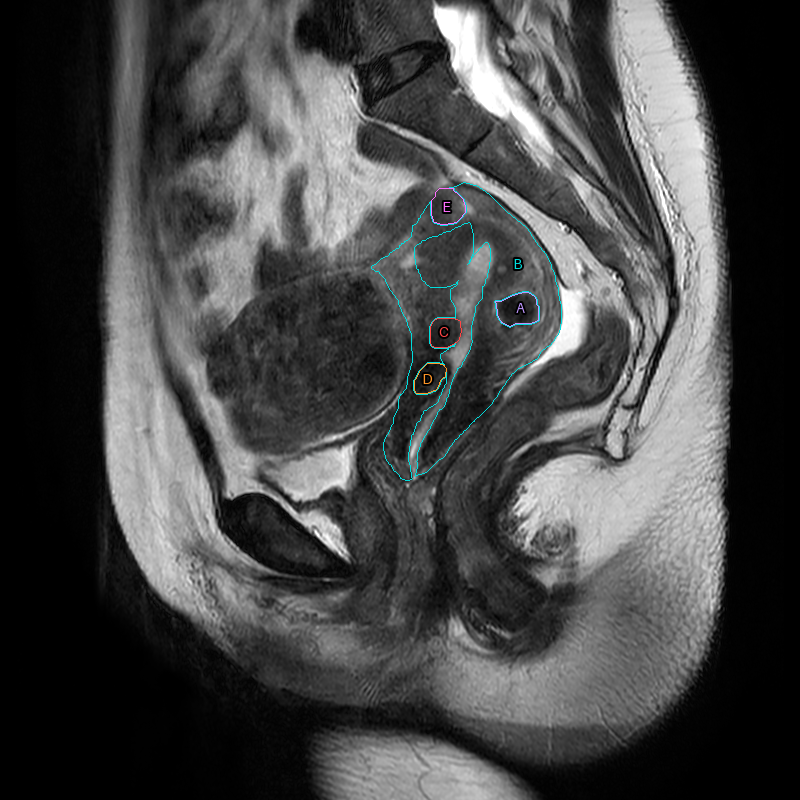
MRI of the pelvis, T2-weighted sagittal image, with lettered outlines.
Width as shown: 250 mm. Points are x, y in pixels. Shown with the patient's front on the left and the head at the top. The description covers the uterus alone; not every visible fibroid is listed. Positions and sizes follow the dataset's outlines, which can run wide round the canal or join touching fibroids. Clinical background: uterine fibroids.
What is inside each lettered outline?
A: myoma 3
B: myometrium and cervical stroma
C: myoma 5
D: myoma 6
E: myoma 4
Level: through the endometrial and endocervical canals. The uterus is 114 x 75 mm on this image, myomas included. At least six myomas are seen. Myoma 1 at (321, 355): 70 x 54 mm, subserosal. Myoma 2 at (441, 260): 24 x 17 mm, submucosal. Myoma 3 at (521, 308): 15 x 12 mm, intramural, in the posterior body, T2 hypointense to the myometrium. Myoma 4 at (447, 207): 12 x 12 mm, intramural/subserosal, in the anterior fundus, T2 isointense to the myometrium. Myoma 5 at (444, 332): 12 x 10 mm, submucosal, T2 hypointense to the myometrium. Myoma 6 at (428, 379): 13 x 8 mm, T2 hypointense to the myometrium.